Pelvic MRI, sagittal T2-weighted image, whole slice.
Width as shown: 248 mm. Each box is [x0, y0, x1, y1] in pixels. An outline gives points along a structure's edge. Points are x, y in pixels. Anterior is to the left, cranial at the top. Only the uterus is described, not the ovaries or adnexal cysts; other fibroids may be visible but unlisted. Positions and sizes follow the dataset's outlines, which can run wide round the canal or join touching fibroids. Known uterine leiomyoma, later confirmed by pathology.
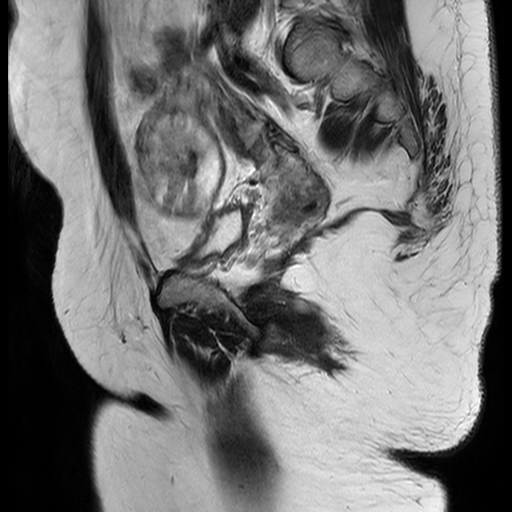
Level: through the lateral part of the uterus.
[{"name": "uterus with any fibroids", "at": "outline 227,88 262,110 296,140 308,163 331,192 331,202 323,217 293,223 270,211 264,201 254,163 232,152 223,137 217,102 221,92"}]